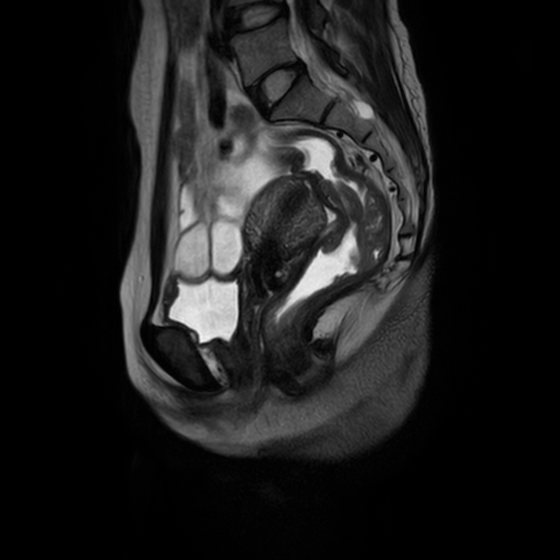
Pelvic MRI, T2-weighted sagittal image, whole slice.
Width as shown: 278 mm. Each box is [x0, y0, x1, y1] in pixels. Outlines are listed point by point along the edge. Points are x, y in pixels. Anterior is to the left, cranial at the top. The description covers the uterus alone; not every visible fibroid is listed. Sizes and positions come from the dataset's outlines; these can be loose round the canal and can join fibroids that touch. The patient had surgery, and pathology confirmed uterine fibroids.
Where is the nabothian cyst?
Box [276, 272, 281, 276].
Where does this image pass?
This image runs through the endocervical canal and the edge of the endometrial canal.
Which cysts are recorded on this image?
A 3 mm nabothian cyst is seen.